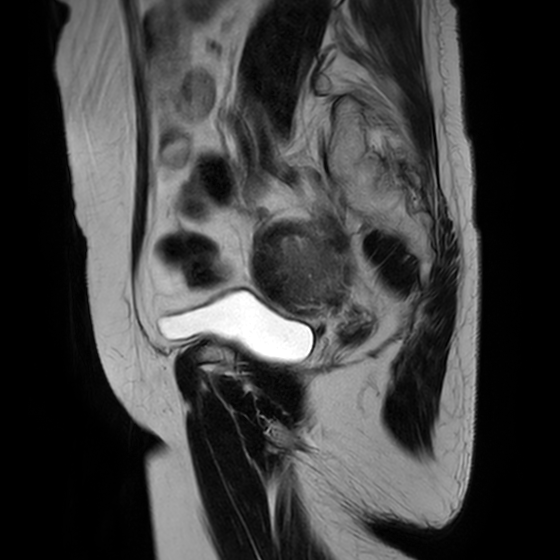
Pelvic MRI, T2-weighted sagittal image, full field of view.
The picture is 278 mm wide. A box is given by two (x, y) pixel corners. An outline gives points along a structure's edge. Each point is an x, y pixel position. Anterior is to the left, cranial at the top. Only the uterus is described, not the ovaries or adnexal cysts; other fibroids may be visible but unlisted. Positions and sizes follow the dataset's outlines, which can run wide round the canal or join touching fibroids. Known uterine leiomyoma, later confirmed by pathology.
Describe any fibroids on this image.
There is a 1.2 x 1.0 cm myoma at (340, 241). It is larger on neighboring slices. It is T2 hypointense to the myometrium.
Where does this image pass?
The plane lies through the lateral part of the uterus, away from the endometrium.
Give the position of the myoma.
Box (329, 230)-(348, 254).